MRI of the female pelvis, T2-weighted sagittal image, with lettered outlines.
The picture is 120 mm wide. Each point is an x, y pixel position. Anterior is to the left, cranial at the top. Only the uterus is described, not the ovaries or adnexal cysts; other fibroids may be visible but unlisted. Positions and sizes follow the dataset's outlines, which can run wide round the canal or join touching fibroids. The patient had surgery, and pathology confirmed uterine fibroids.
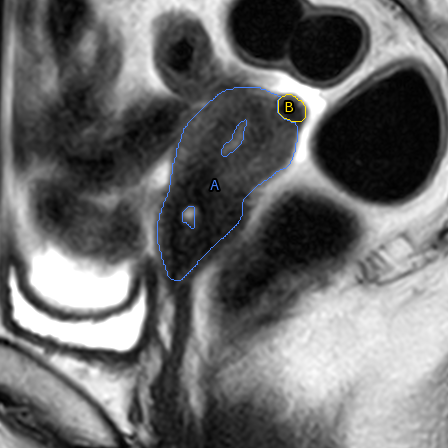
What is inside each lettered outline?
A: myometrium and cervical stroma
B: fibroid
This image runs through the endocervical canal and the edge of the endometrial canal. There is a 9 x 7 mm subserosal fibroid at (291, 108).